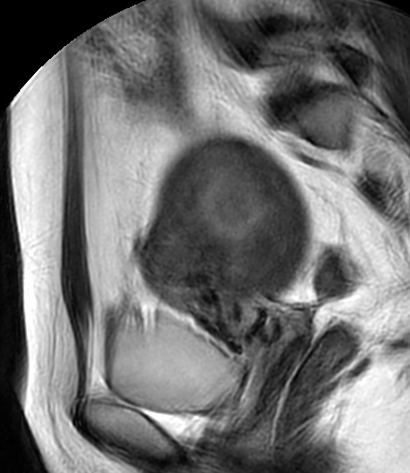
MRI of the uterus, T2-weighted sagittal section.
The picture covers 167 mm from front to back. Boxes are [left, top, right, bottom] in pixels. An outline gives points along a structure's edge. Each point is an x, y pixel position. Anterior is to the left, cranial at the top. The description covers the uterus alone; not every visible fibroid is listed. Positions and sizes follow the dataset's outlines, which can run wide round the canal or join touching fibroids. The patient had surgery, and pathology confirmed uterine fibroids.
The slice passes through the lateral part of the uterus. There is a 2.7 x 2.5 cm myoma. It is larger on neighboring slices. It is of intermediate signal on T2.
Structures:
- Uterus: box [134, 138, 306, 311]
- Myoma: box [202, 172, 261, 236]